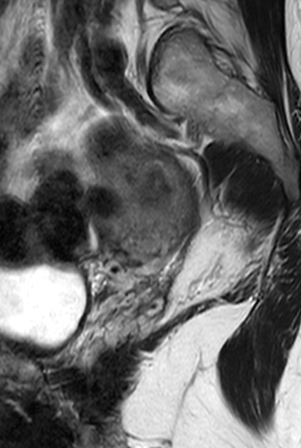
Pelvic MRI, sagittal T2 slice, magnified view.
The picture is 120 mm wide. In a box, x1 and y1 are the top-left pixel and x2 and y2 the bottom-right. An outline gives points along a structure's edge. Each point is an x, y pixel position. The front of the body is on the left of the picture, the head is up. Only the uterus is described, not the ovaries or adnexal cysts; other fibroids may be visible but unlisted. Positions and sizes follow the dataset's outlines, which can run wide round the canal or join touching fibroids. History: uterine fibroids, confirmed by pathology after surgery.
The plane lies through the myometrium, at the margin of the endometrial canal. This slice shows at least two myomas. Myoma 1: 1.4 x 1.2 cm, in the fundus. Myoma 2: 1.4 x 1.0 cm, intramural/subserosal, in the anterior uterine body. Both are hypointense to the myometrium on T2. This slice cuts myoma 1 off-center.
The uterus with any fibroids is seen at box x1=82 y1=116 x2=199 y2=258.
The endometrium is seen at box x1=156 y1=176 x2=157 y2=185.
Myoma 1 is seen at box x1=95 y1=124 x2=129 y2=155.
Myoma 2 is seen at box x1=90 y1=185 x2=117 y2=217.